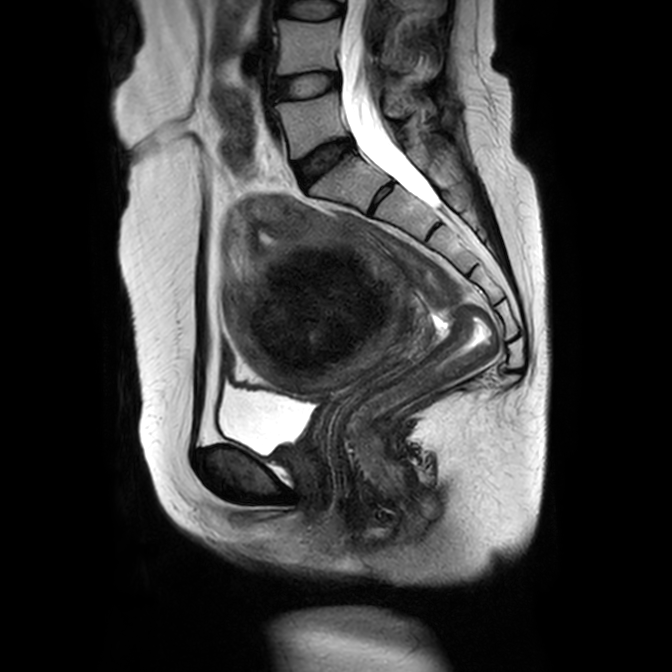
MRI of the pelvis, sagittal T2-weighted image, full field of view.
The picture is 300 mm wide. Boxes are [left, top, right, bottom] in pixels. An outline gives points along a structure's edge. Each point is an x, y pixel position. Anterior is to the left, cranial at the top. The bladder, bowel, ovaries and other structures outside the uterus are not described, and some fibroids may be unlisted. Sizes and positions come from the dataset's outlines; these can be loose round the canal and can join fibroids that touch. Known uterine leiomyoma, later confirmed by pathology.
The plane lies through the edge of the endometrial canal. A 65 x 59 mm fibroid is seen. It is hypointense to the myometrium on T2.
The uterus occupies box [221, 194, 436, 395].
Endometrial canal: outline 259,231 268,237 272,237 271,241 265,247 263,241 260,239.
Fibroid: box [250, 242, 389, 376].